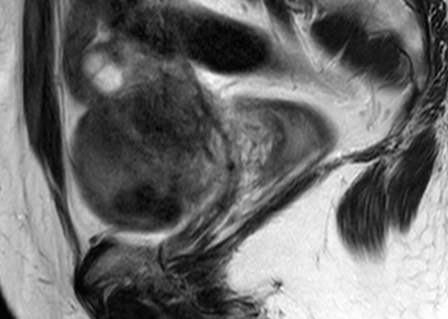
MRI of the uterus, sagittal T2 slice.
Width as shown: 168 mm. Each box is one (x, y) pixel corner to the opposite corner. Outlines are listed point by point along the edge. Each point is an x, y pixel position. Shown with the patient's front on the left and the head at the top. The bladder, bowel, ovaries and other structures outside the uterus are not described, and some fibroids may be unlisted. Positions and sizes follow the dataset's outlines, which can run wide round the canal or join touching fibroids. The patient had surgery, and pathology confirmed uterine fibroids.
Level: through the lateral part of the uterus, away from the endometrium. This slice shows at least two fibroids. Fibroid 1: 26 x 20 mm. Fibroid 2: 25 x 14 mm, T2 hypointense to the myometrium. This slice cuts fibroid 1 off-center.
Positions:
- Whole uterus (part 1): outline 150,83 192,85 214,103 230,132 228,165 219,183 173,221 123,227 98,216 83,196 72,139 79,120 99,102
- Whole uterus (part 2): outline 266,103 288,103 315,112 327,125 327,141 294,163 272,167 270,156 279,142 279,129
- Fibroid 1: outline 151,87 172,88 186,99 195,118 196,129 192,137 178,138 161,129 138,132 132,121 130,111 139,96
- Fibroid 2: outline 143,182 151,182 155,186 158,203 165,196 170,196 177,201 177,218 173,221 163,221 155,216 154,207 147,214 133,214 119,210 116,207 116,196 119,192 121,190 133,190